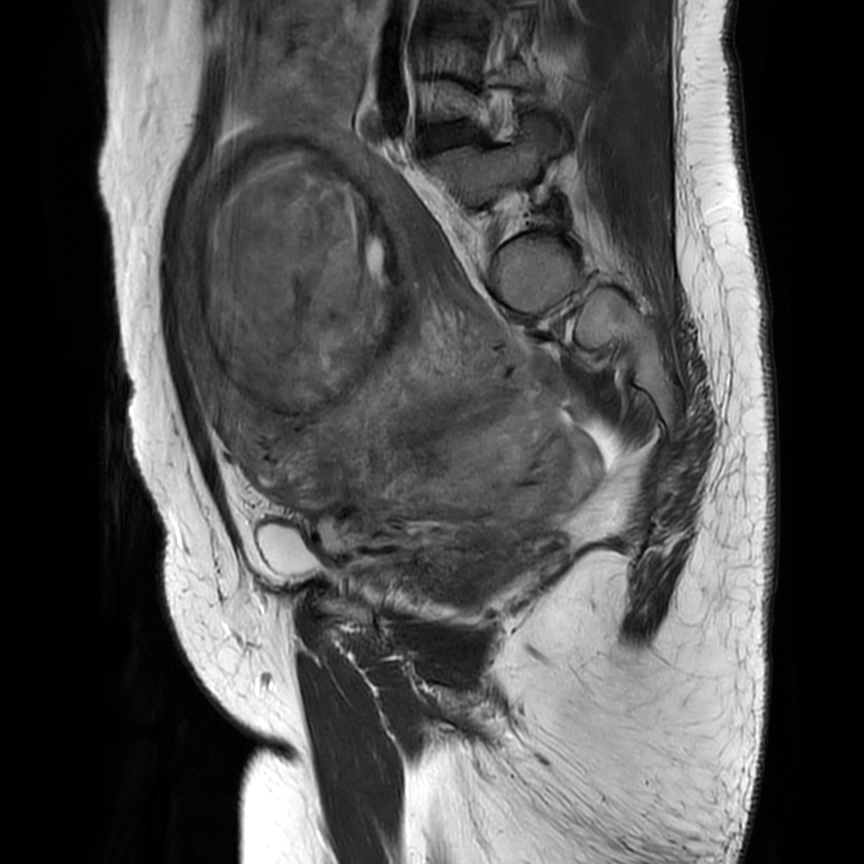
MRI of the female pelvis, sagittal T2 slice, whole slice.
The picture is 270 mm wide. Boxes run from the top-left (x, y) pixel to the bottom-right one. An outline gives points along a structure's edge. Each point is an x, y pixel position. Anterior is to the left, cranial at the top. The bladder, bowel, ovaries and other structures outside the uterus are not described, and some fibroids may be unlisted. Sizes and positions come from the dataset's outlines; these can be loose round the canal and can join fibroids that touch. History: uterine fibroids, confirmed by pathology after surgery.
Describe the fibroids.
An intramural fibroid measures 87 x 63 mm. It is about isointense to the myometrium on T2.
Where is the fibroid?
Box (203, 139) to (404, 414).
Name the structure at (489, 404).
Endometrial canal.
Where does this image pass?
The plane lies through the edge of the endometrial canal.